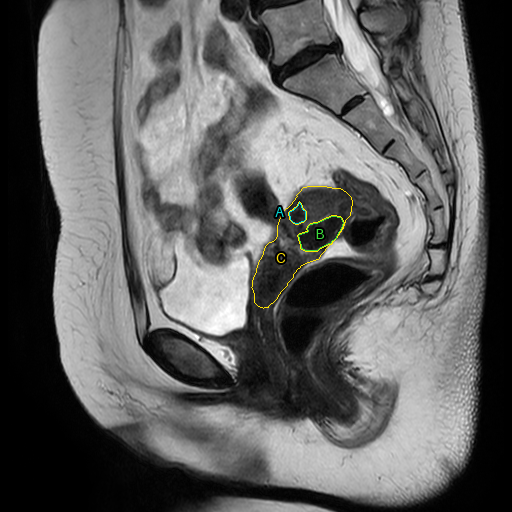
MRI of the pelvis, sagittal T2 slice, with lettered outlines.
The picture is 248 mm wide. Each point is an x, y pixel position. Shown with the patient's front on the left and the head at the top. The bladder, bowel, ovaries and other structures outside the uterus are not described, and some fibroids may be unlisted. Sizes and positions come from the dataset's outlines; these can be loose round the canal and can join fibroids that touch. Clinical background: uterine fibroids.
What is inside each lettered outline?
A: leiomyoma 2
B: leiomyoma 1
C: myometrium
Level: through the lateral part of the uterus. Two leiomyomas are recorded on this image. Leiomyoma 1 at (320, 234): 2.5 x 1.4 cm. Leiomyoma 2 at (298, 215): 1.1 x 0.9 cm, intramural. Both are hypointense to the myometrium on T2.